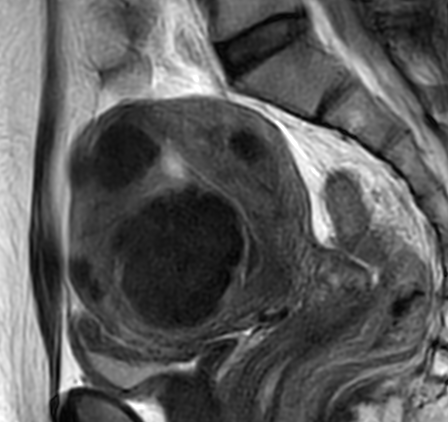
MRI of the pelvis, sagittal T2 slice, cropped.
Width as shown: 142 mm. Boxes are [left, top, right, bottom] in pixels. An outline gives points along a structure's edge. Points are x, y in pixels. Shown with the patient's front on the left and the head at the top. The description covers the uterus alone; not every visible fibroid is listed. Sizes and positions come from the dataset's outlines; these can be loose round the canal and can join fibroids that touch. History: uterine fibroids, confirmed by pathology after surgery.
The plane lies through the endometrial canal. This slice shows at least five fibroids. Fibroid 1 at (174, 260): 47 x 42 mm, in the anterior uterine body, T2 hypointense to the myometrium. Fibroid 2 at (123, 151): 30 x 19 mm, in the anterior fundus, T2 hypointense to the myometrium. Fibroid 3 at (245, 143): 13 x 10 mm, intramural, in the posterior uterine body, T2 hypointense to the myometrium. Fibroid 4 at (81, 277): 16 x 9 mm, intramural/subserosal, in the anterior body, T2 hypointense to the myometrium. Fibroid 5 at (213, 137): 10 x 7 mm, intramural, at the posterior fundus.